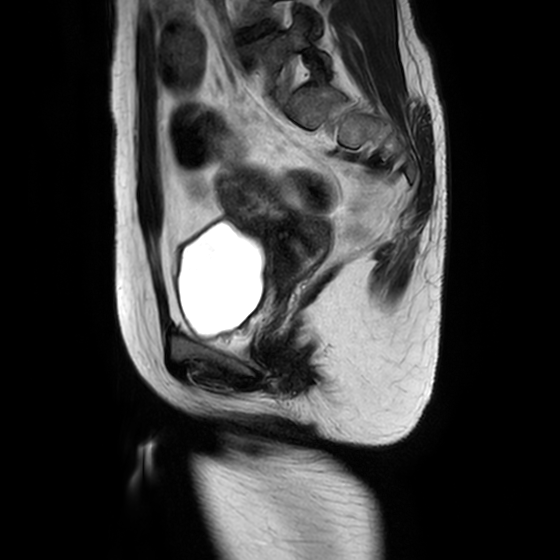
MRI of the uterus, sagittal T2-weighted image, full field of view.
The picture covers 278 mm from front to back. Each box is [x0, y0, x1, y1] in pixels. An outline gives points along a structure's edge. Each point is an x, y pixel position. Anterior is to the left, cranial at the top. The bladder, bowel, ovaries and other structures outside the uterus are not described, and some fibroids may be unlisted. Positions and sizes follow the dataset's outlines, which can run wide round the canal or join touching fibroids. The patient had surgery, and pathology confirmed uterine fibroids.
The slice passes through the cervix and its canal but beside the endometrium.
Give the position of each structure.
The uterus occupies outline 228,162 247,162 261,167 284,198 315,221 319,250 313,261 299,272 288,274 282,271 268,241 236,223 218,201 214,190 215,177 220,166.
Endocervical canal: box [290, 239, 310, 266].